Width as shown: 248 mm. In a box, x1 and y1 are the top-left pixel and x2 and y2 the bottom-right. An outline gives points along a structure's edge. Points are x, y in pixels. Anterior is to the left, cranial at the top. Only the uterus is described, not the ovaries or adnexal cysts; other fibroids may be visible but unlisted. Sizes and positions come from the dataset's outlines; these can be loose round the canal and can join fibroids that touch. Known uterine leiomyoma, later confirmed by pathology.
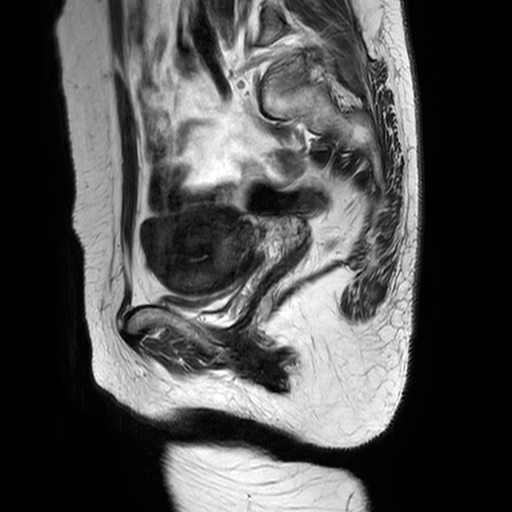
MRI of the female pelvis, sagittal T2 slice.
The plane lies through the uterine canal. An 8 x 6 mm fibroid is seen. It is larger on neighboring slices.
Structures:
- Whole uterus: outline 203,207 241,212 253,229 255,252 230,285 184,294 165,287 149,268 140,227 147,218
- Uterine canal: outline 205,255 208,255 207,256 206,256 201,259 197,259 196,260 189,260 191,258 192,258 193,259 197,259 198,258 201,258 202,257 203,257
- Fibroid: box x1=144 y1=223 x2=158 y2=236